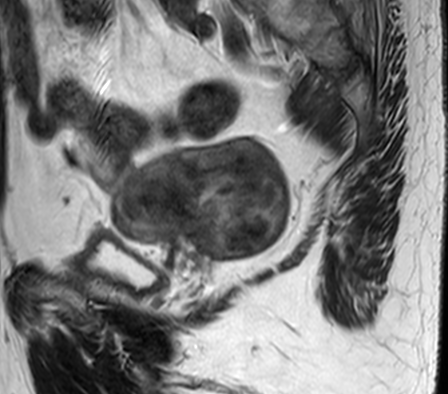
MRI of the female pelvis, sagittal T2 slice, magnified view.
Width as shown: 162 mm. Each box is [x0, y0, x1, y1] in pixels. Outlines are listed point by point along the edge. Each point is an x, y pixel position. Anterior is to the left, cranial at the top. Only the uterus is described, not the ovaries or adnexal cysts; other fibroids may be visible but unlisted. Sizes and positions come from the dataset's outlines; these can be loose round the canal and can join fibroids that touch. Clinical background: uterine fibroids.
Findings: The slice passes through fibroid tissue at the edge of the uterus. A 65 x 46 mm fibroid is seen.
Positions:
- Fibroid: box [111, 135, 286, 260]
Impression: Uterine fibroid, 65 x 46 mm in this plane.